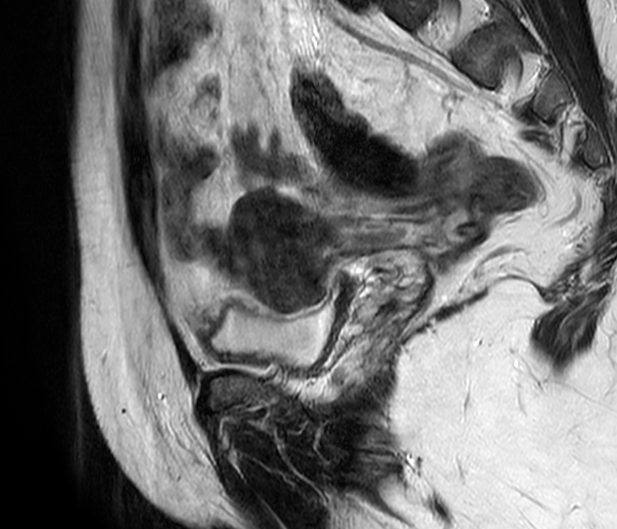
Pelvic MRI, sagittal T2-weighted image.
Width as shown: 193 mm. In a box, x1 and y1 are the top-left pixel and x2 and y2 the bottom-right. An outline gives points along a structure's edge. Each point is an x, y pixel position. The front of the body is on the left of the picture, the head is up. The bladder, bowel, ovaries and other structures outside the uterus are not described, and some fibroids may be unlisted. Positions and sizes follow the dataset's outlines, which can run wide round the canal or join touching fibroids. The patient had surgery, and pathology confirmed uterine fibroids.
The slice passes through a fibroid, away from the endometrium. A 42 x 37 mm myoma is seen. It is larger on neighboring slices.